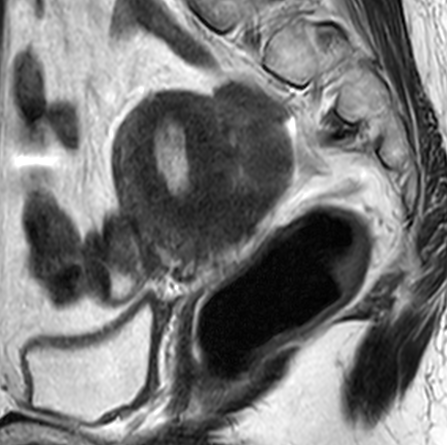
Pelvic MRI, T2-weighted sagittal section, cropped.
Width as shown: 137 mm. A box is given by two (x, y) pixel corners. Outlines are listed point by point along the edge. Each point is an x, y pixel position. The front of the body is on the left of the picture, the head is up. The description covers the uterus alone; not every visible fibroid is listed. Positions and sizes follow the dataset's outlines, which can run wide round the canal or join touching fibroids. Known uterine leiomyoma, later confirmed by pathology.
This image runs through the body of the uterus and its endometrium. An intramural/subserosal leiomyoma in the posterior uterine body measures 22 x 19 mm. It bulges the serosal contour. The endometrium is about 9 mm thick on this image.
The whole uterus lies at outline (166, 92) (260, 107) (293, 144) (287, 188) (249, 230) (199, 263) (148, 246) (120, 210) (114, 185) (120, 126) (137, 104).
Endometrium: outline (169, 111) (174, 111) (182, 123) (189, 177) (193, 180) (183, 197) (177, 197) (167, 189) (167, 180) (156, 172) (152, 153) (155, 120).
Leiomyoma: outline (256, 120) (274, 122) (292, 139) (293, 169) (281, 185) (254, 185) (240, 169) (237, 139) (240, 131).